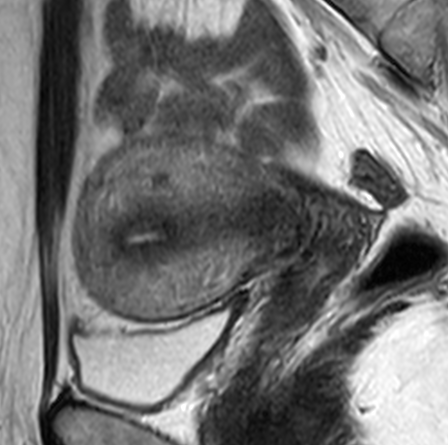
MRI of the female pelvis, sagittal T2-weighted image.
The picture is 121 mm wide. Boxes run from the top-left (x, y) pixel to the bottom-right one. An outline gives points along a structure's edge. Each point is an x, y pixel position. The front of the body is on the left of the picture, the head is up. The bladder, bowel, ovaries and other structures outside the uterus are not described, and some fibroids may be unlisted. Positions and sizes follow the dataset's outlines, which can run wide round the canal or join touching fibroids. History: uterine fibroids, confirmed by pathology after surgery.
Level: through the myometrium, at the margin of the endometrial canal. There is a 5 x 4 mm intramural fibroid in the posterior uterine body at (160, 178).